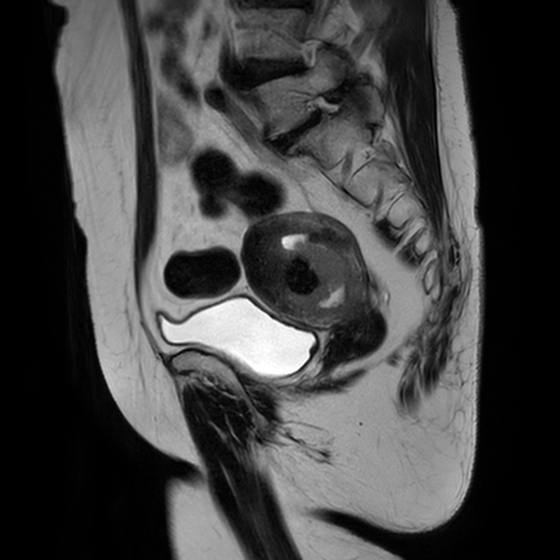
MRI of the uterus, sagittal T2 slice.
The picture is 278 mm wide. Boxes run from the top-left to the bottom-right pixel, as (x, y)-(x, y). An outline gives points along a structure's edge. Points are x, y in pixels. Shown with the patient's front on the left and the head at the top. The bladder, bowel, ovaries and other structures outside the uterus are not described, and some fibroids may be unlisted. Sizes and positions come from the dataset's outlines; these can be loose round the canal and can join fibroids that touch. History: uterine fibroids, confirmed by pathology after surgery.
This image runs through the uterine canal. At least two myomas are seen. Myoma 1: 21 x 16 mm. Myoma 2: 14 x 7 mm. Both are hypointense to the myometrium on T2.
[{"name": "uterus with any fibroids", "at": "outline (293, 211) (337, 219) (357, 240) (387, 323) (383, 343) (361, 359) (324, 360) (326, 333) (281, 316) (246, 281) (241, 264) (245, 232) (268, 216)"}, {"name": "uterine canal (part 1)", "at": "box (319, 287)-(343, 306)"}, {"name": "uterine canal (part 2)", "at": "box (282, 234)-(307, 249)"}, {"name": "myoma 1", "at": "outline (298, 255) (305, 257) (312, 264) (317, 276) (317, 287) (309, 294) (290, 291) (286, 283) (286, 274)"}, {"name": "myoma 2", "at": "box (309, 228)-(335, 241)"}]